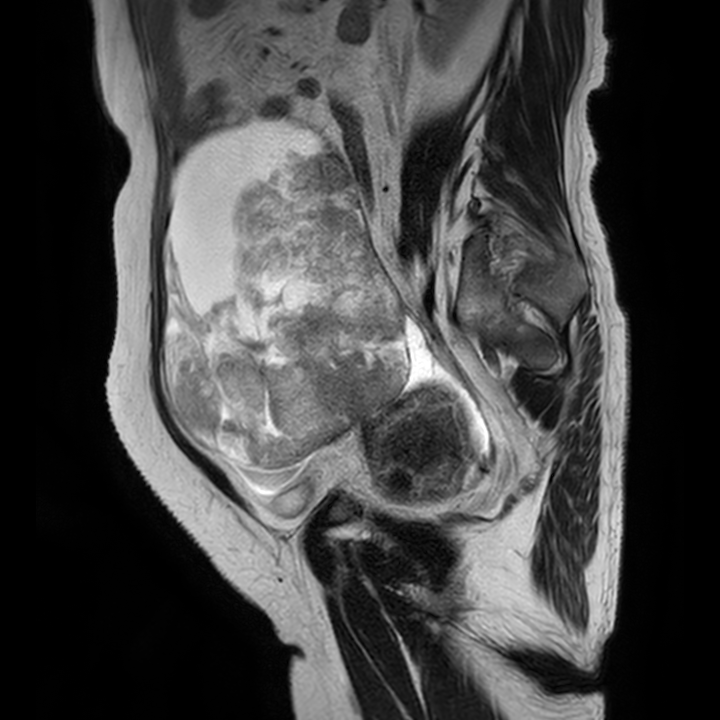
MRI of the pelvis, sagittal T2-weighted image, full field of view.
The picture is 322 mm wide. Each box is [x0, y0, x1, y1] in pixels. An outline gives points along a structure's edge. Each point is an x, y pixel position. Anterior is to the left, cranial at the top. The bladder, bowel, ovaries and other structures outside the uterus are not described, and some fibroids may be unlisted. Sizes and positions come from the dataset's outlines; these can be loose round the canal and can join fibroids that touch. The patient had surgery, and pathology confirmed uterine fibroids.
The plane lies through the lateral part of the uterus, away from the endometrium. There is a 12 x 10 mm leiomyoma. It is T2 hypointense to the myometrium.
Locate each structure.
The uterus lies at box [359, 382, 482, 504].
The leiomyoma lies at box [385, 469, 411, 492].